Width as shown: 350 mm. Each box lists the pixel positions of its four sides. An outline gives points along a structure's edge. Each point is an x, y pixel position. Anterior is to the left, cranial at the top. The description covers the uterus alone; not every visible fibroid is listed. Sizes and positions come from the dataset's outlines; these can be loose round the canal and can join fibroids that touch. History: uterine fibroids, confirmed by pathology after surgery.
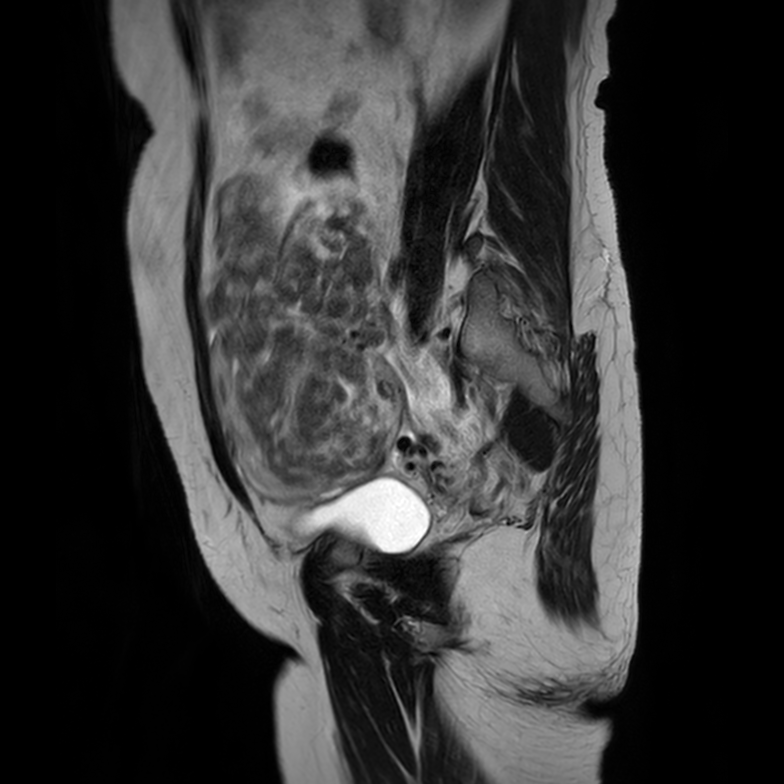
MRI of the female pelvis, T2-weighted sagittal section, full field of view.
Level: through fibroid tissue at the edge of the uterus. A leiomyoma measures 149 x 90 mm. It is heterogeneous on T2, with areas of lower and higher signal.
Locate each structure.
The leiomyoma is seen at box left=206, top=169, right=403, bottom=498.